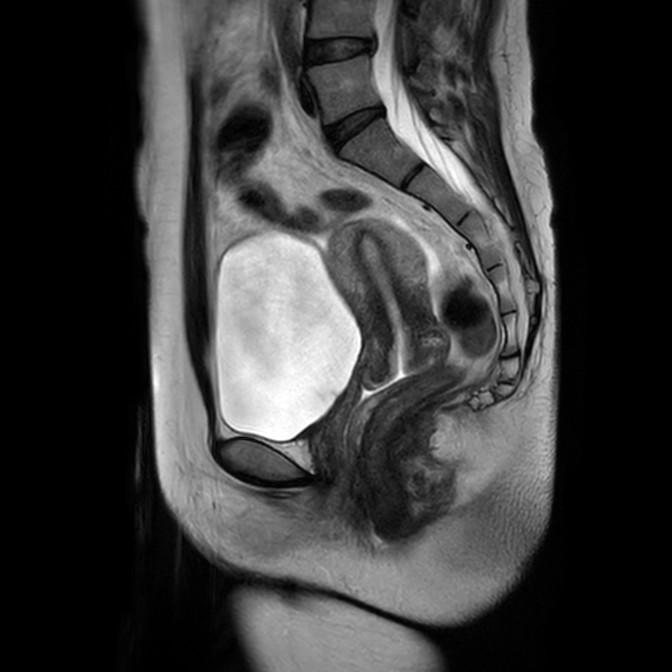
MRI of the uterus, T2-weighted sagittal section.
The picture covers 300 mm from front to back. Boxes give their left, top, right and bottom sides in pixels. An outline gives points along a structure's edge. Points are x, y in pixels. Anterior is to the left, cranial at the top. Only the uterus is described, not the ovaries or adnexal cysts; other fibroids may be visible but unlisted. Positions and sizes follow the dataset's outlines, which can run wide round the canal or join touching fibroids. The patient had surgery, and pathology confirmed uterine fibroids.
The plane lies through the endometrial and endocervical canals.
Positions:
- Uterus with any fibroids: box left=330, top=217, right=439, bottom=390
- Endometrial and endocervical canal: outline (365, 235) (371, 236) (382, 250) (384, 266) (409, 334) (411, 360) (407, 366) (408, 372) (393, 377) (389, 375) (391, 368) (389, 355) (394, 345) (395, 335) (387, 312) (387, 304) (361, 251) (362, 238)